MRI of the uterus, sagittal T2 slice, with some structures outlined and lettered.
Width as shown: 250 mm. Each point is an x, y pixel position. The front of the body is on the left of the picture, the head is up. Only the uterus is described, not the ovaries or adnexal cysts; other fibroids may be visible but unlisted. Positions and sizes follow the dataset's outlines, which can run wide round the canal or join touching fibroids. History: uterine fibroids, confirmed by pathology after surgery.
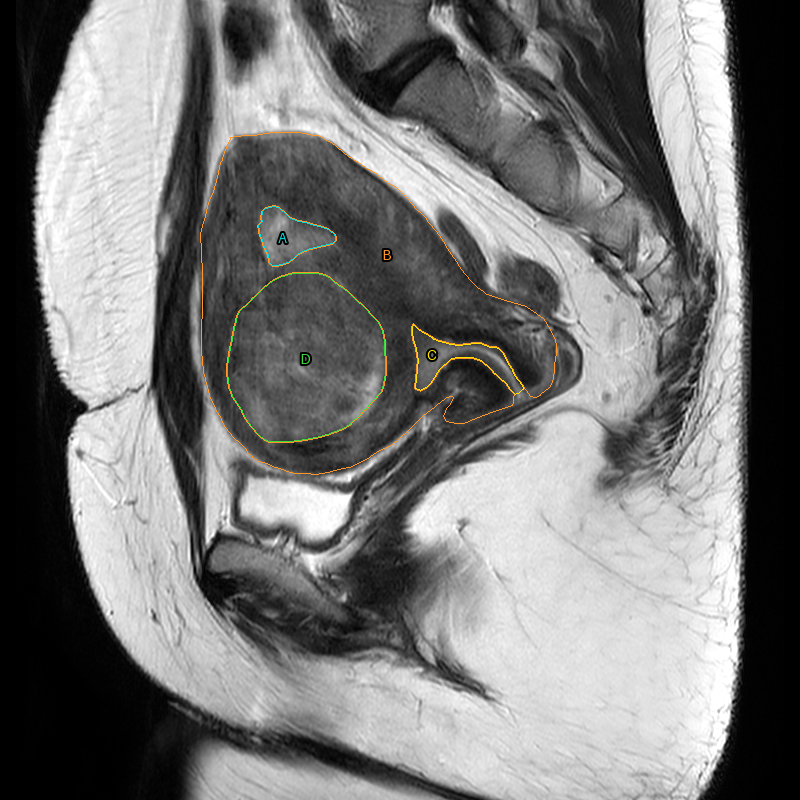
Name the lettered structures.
A: endometrium
B: myometrium and cervical stroma
C: endocervical canal
D: fibroid
Level: along the endocervical canal and up the endometrial canal. A 55 x 50 mm fibroid is seen in the anterior body. It has intermediate T2 signal.